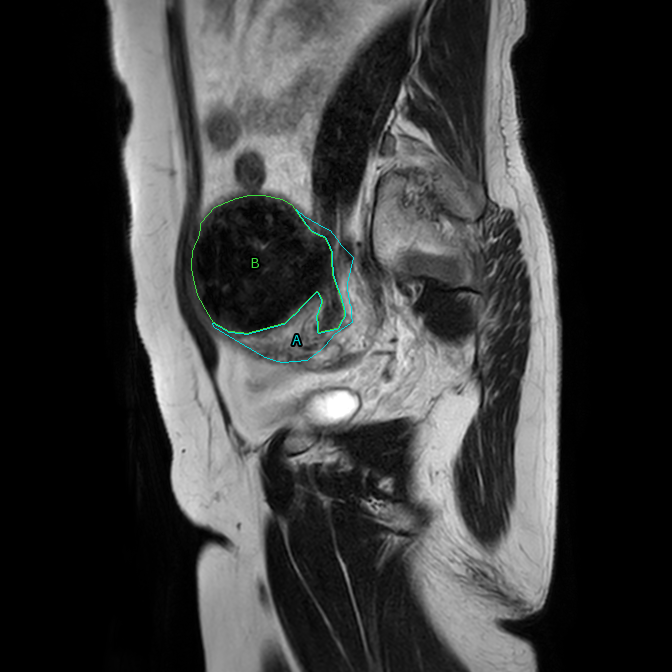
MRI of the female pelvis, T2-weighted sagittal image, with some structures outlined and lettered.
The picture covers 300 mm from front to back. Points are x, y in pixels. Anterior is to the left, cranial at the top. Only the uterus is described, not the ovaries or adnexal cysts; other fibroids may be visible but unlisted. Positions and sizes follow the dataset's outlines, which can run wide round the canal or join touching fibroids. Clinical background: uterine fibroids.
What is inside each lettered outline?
A: myometrium
B: myoma
This image runs through the lateral part of the uterus, away from the endometrium. An intramural/subserosal myoma measures 7.8 x 6.3 cm. It bulges the serosal contour. It is hypointense to the myometrium on T2.